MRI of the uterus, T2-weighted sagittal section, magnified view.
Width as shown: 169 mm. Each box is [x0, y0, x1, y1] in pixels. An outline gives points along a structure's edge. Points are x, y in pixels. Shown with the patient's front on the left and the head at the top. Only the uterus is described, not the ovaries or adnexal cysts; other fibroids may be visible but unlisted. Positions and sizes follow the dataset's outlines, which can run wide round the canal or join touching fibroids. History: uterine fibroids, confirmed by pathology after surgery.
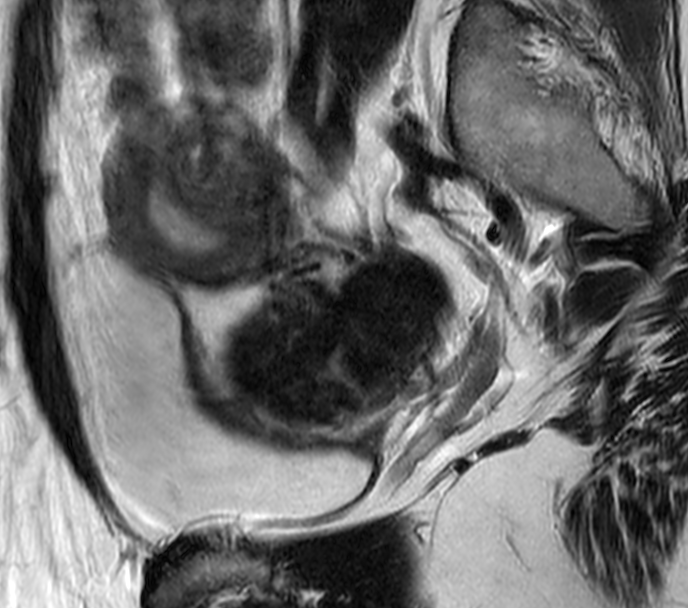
Level: through the body of the uterus and its endometrium. At least two leiomyomas are seen. Leiomyoma 1 at (314, 351): 59 x 37 mm, T2 hypointense to the myometrium. Leiomyoma 2 at (219, 170): 28 x 20 mm, in the posterior body just below the fundus, T2 isointense to the myometrium.